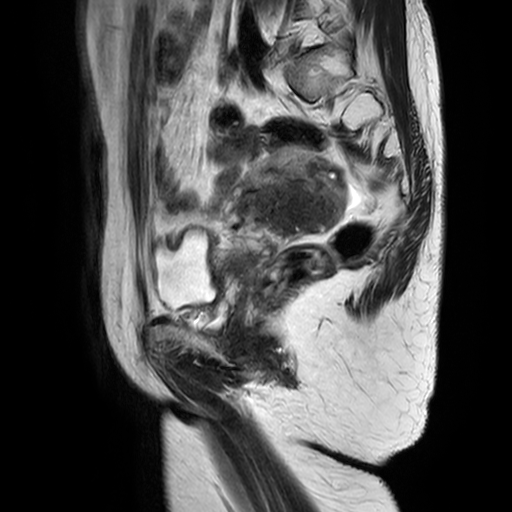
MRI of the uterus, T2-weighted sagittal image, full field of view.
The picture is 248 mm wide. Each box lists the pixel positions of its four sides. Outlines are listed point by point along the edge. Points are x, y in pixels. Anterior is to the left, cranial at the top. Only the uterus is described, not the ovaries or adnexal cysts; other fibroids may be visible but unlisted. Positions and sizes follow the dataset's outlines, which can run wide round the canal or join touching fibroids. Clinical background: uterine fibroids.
Level: through the lateral part of the uterus. An intramural fibroid measures 19 x 17 mm. On T2 it is hypointense relative to the myometrium.
The uterus with any fibroids occupies box left=239, top=148, right=345, bottom=237.
The fibroid is seen at box left=268, top=200, right=301, bottom=234.